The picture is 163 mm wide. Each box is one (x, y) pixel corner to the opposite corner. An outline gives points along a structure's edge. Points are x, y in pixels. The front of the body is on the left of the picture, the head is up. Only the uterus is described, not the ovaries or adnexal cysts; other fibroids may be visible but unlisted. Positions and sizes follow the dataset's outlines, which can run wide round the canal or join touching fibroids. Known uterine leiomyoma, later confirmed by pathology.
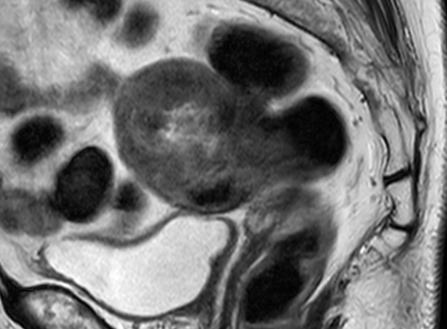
MRI of the pelvis, sagittal T2-weighted image, close-up.
Findings: Level: through the lateral part of the uterus, away from the endometrium. This slice shows at least two fibroids. Fibroid 1 at (178, 101): 3.9 x 2.9 cm, heterogeneous T2 signal. Fibroid 2 at (222, 192): 1.7 x 0.9 cm, intramural, T2 hypointense to the myometrium. This slice cuts fibroid 1 off-center.
Impression: Multiple uterine fibroids, the largest 3.9 x 2.9 cm in this plane.